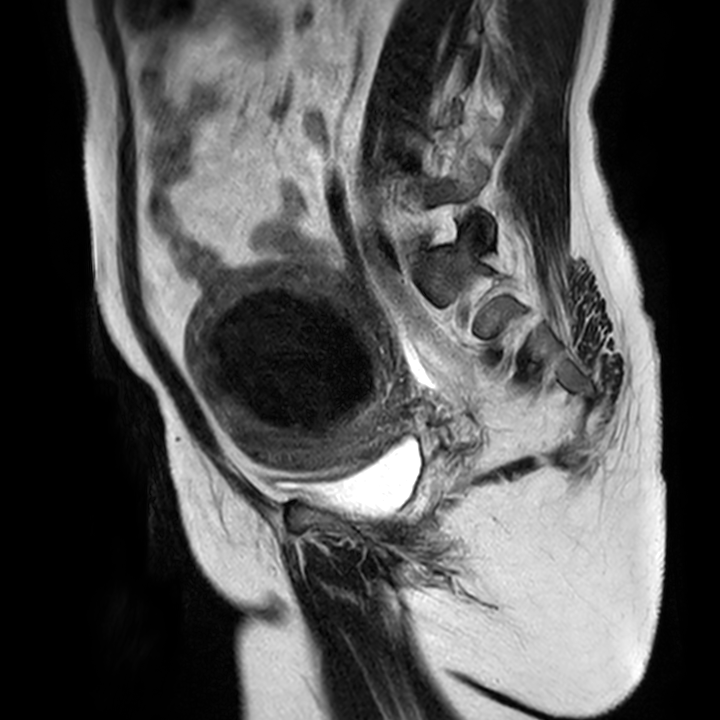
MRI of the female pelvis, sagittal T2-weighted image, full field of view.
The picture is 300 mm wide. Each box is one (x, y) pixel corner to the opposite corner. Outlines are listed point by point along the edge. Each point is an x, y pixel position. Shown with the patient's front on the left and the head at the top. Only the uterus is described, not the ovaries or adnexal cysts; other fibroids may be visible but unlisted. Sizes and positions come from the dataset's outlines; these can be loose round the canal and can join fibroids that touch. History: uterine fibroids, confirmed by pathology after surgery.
This image runs through the lateral part of the uterus. A 76 x 59 mm leiomyoma is seen. It is hypointense to the myometrium on T2.
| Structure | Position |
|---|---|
| whole uterus | outline 277,265 311,265 344,276 381,310 403,361 408,423 377,459 320,471 277,471 233,445 196,388 185,359 187,318 215,279 246,267 |
| leiomyoma | outline 279,289 324,295 354,316 364,332 375,367 374,396 370,406 342,424 323,431 269,425 209,363 206,340 212,320 241,299 |